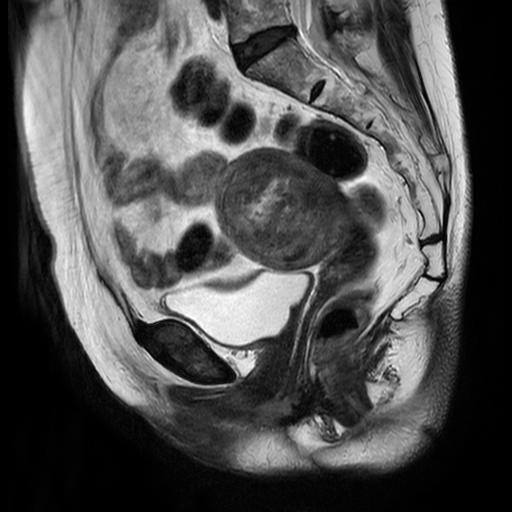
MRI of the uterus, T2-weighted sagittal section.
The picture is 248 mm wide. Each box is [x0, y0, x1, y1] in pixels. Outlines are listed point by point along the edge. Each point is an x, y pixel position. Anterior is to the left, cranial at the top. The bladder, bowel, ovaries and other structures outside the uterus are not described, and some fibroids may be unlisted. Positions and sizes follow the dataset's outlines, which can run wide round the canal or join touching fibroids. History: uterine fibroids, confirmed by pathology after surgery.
The plane lies through the lateral part of the uterus, away from the endometrium. There is a 5.5 x 4.9 cm fibroid. It is heterogeneous on T2, with areas of lower and higher signal.